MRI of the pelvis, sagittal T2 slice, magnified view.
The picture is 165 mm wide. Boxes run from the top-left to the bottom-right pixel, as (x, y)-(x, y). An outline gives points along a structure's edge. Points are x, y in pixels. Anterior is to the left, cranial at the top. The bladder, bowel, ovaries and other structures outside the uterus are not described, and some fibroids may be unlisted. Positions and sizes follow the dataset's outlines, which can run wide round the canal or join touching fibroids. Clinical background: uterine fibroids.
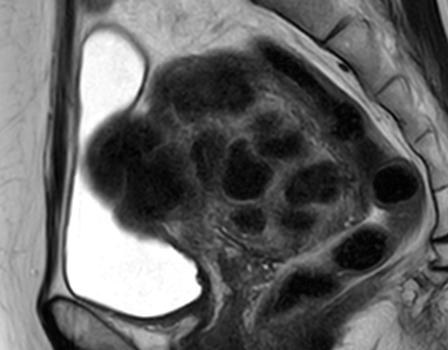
Findings: The slice passes through the myometrium, with the endometrium out of plane. Seven fibroids are recorded on this image. Fibroid 1: 42 x 34 mm, intramural/subserosal. Fibroid 2: 33 x 24 mm, intramural. Fibroid 3: 33 x 24 mm. Fibroid 4: 23 x 17 mm, intramural. Fibroid 5: 22 x 17 mm. Fibroid 6: 13 x 10 mm. Fibroid 7: 14 x 9 mm, intramural. All are hypointense to the myometrium on T2. Fibroid 1 bulges the serosal contour. Fibroid 1 is larger on neighboring slices.
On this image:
- Uterus: box (90, 52)-(370, 286)
- Fibroid 1: box (90, 117)-(194, 222)
- Fibroid 2: box (168, 58)-(254, 116)
- Fibroid 3: box (191, 132)-(273, 200)
- Fibroid 4: box (285, 161)-(341, 206)
- Fibroid 5: box (251, 111)-(304, 160)
- Fibroid 6: box (232, 209)-(266, 233)
- Fibroid 7: box (278, 211)-(313, 231)
Impression: Multiple uterine fibroids, the largest 42 x 34 mm in this plane.